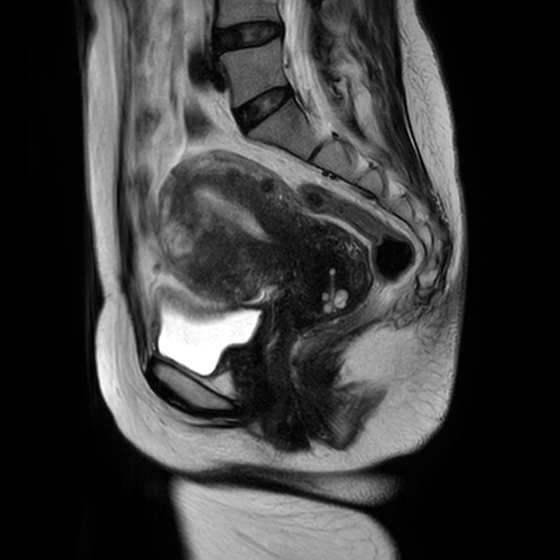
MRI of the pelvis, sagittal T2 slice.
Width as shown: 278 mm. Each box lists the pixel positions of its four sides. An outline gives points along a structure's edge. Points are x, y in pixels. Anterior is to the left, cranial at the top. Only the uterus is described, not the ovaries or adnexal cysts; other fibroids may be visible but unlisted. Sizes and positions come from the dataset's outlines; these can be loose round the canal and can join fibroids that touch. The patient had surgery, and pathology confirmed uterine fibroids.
The plane lies along the endocervical canal and up the endometrial canal. In this plane the uterus measures 114 x 73 mm, fibroids included. This slice shows at least two fibroids. Fibroid 1: 12 x 10 mm, intramural/subserosal, in the anterior uterine body. Fibroid 2: 9 x 8 mm, intramural, in the posterior uterine body. The endometrium is about 8 mm thick on this image. There are nabothian cysts, up to 9 mm.
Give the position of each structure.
Uterus with any fibroids: box left=156, top=152, right=367, bottom=313.
The endometrium is seen at outline (197, 189) (210, 189) (246, 210) (256, 223) (269, 234) (272, 242) (256, 238) (235, 219) (218, 213) (199, 202) (193, 195) (193, 191).
The endocervical canal lies at box left=330, top=276, right=334, bottom=305.
Fibroid 1 lies at box left=238, top=282, right=260, bottom=300.
Fibroid 2 is seen at box left=261, top=178, right=277, bottom=192.
Nabothian cyst 1 is seen at box left=334, top=290, right=347, bottom=306.
Nabothian cyst 2 occupies box left=324, top=302, right=330, bottom=311.
Nabothian cyst 3 is seen at box left=322, top=293, right=327, bottom=299.
Nabothian cyst 4 occupies box left=330, top=269, right=334, bottom=274.